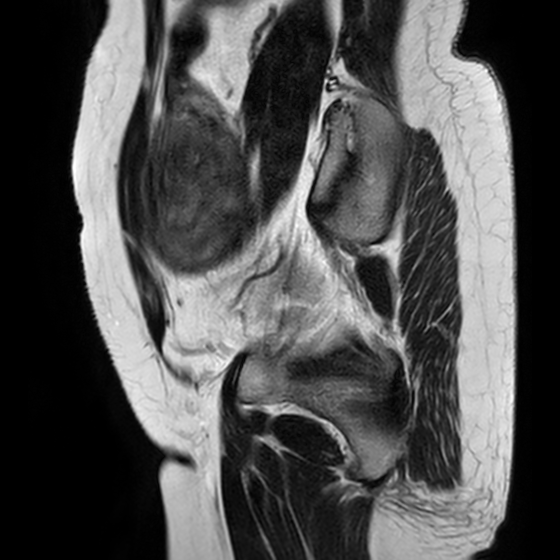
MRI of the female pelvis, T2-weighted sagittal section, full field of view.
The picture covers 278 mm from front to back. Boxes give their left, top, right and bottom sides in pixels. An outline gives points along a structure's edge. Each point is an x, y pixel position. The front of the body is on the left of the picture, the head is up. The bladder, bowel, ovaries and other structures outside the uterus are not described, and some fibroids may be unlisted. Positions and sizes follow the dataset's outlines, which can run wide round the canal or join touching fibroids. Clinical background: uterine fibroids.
Findings: The plane lies through the lateral part of the uterus. A myoma measures 6.2 x 4.2 cm. This slice cuts it off-center. It is about isointense to the myometrium on T2.
Impression: Uterine myoma, 6.2 x 4.2 cm in this plane.